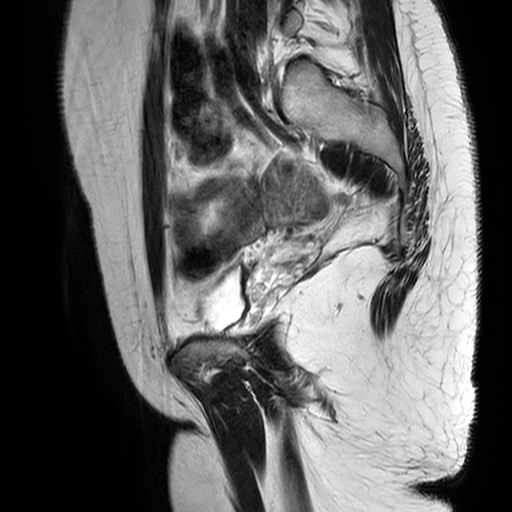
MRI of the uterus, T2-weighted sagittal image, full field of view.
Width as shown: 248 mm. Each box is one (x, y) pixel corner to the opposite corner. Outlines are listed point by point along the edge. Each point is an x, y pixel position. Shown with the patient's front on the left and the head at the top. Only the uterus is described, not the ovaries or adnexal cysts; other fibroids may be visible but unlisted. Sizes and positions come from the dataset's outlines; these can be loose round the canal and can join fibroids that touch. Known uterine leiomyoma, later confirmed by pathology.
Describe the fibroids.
An intramural/subserosal leiomyoma at (319, 206) measures 1.2 x 1.1 cm. It lies mostly within the myometrium and has a subserosal part.
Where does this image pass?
The slice passes through the lateral part of the uterus, away from the endometrium.
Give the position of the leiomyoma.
Box (310, 195) to (328, 218).